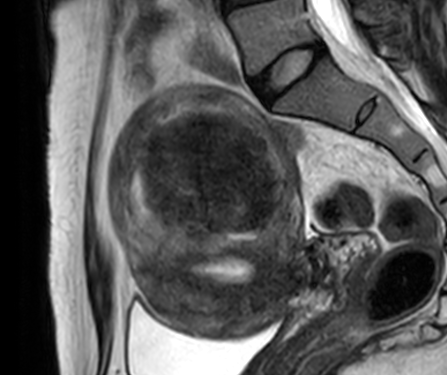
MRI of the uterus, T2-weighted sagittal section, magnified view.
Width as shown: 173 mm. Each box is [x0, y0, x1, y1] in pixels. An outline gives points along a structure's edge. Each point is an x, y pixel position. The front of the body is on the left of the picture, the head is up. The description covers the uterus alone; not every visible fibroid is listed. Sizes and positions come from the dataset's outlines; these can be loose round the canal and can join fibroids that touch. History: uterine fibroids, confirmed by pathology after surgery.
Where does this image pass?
The slice passes through the endometrial canal.
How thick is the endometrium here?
Endometrial thickness is about 8 mm here.
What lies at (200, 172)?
Fibroid.
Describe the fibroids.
There is a 60 x 52 mm fibroid in the posterior body and fundus. On T2 it is hypointense relative to the myometrium.
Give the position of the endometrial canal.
Box [185, 257, 253, 285].